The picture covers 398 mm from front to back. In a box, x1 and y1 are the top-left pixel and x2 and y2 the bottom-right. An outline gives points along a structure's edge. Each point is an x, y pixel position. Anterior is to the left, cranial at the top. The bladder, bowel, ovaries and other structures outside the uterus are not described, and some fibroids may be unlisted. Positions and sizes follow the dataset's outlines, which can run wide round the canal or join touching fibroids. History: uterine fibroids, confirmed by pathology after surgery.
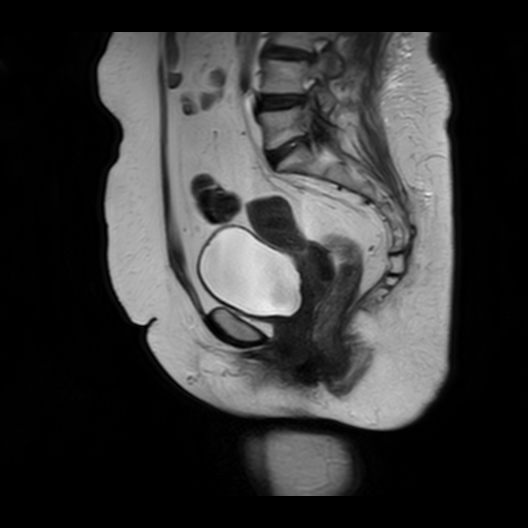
MRI of the female pelvis, T2-weighted sagittal image.
The plane lies through the myometrium beside the endometrial canal. Two myomas are recorded on this image. Myoma 1: 1.5 x 1.1 cm, intramural, T2 isointense to the myometrium. Myoma 2: 1.6 x 1.0 cm, intramural, T2 hypointense to the myometrium.
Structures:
- Uterus with any fibroids: outline 273,196 282,197 288,202 304,237 320,245 330,256 331,280 315,300 306,287 296,253 260,236 249,222 247,202
- Myoma 1: outline 274,200 280,200 286,204 287,211 283,213 278,213 273,211 270,208 270,203
- Myoma 2: outline 271,217 280,217 284,219 286,223 284,228 277,228 268,225 267,219